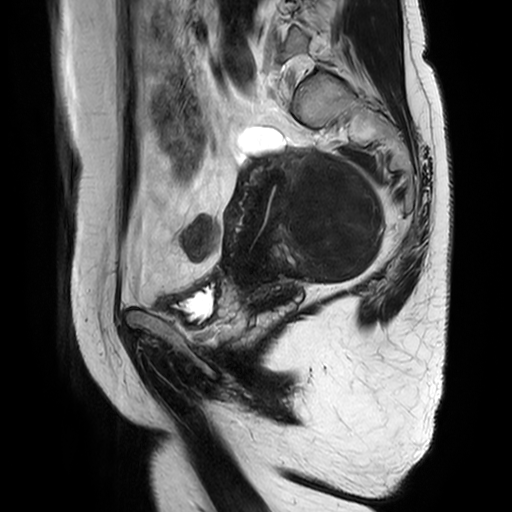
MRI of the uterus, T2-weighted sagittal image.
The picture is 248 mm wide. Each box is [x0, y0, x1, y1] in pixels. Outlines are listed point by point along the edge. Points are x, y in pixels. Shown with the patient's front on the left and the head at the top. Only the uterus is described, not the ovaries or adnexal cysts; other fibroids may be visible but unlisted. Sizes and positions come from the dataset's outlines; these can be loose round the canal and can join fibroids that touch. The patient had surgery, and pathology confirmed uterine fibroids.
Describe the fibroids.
A 66 x 53 mm myoma is seen in the posterior uterine body. It is T2 isointense to the myometrium.
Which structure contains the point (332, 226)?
Myoma.
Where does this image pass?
The slice passes through the body of the uterus and its endometrium.
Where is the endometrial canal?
Outline 274,183 276,183 276,192 274,193 270,203 269,215 267,217 266,222 264,224 263,228 261,230 258,237 251,246 251,242 258,234 258,232 264,222 264,219 268,207 268,198 270,194 271,185.